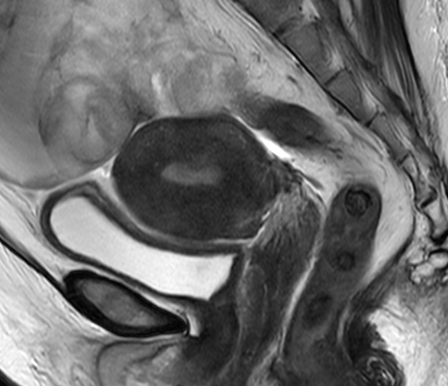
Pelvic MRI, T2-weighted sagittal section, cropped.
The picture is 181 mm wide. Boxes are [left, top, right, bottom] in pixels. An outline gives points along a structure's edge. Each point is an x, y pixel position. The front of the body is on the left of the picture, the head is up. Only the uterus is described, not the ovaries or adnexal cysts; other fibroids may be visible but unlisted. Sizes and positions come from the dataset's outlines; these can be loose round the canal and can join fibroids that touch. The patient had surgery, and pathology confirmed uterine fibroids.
The slice passes through the body of the uterus and its endometrium.
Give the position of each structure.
The uterus lies at box [113, 115, 293, 240].
The endometrial canal lies at box [157, 161, 223, 185].